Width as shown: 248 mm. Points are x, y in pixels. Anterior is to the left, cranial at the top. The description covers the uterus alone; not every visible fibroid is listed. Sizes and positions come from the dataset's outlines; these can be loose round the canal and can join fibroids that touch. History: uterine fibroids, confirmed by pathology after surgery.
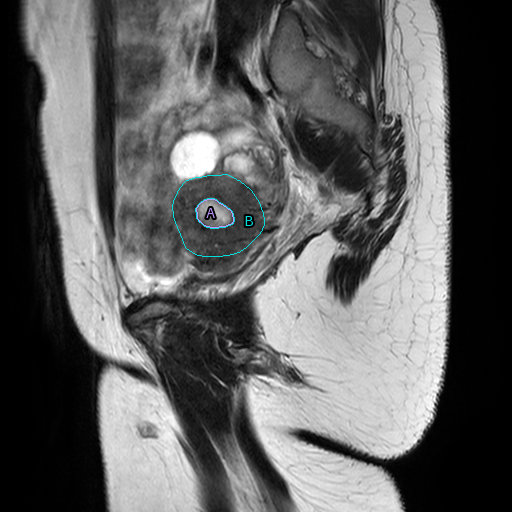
Pelvic MRI, sagittal T2-weighted image, with lettered outlines.
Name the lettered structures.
A: endometrial canal
B: myometrium
Level: through the endometrial canal.